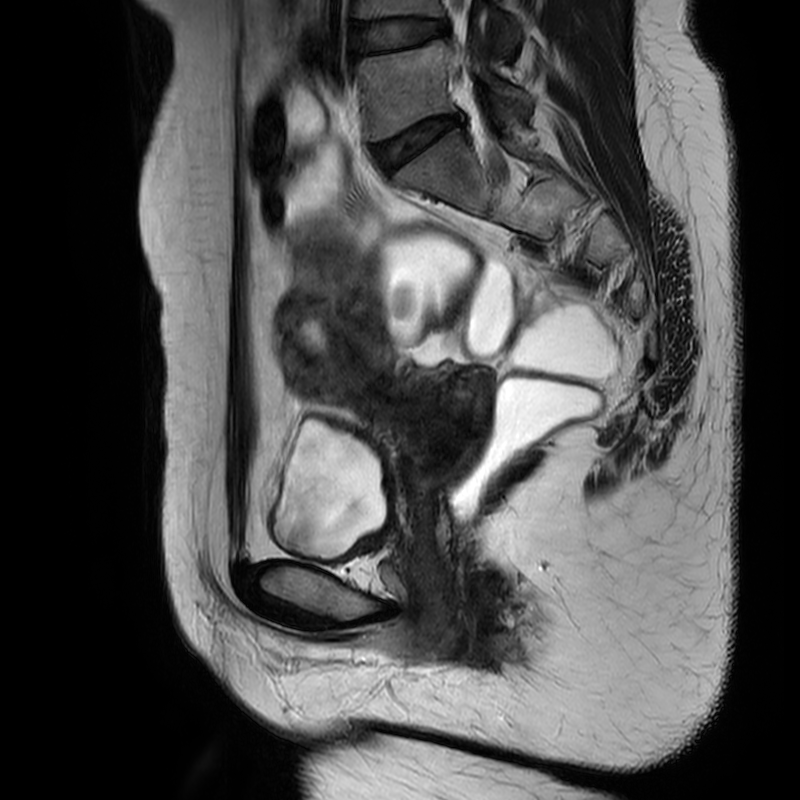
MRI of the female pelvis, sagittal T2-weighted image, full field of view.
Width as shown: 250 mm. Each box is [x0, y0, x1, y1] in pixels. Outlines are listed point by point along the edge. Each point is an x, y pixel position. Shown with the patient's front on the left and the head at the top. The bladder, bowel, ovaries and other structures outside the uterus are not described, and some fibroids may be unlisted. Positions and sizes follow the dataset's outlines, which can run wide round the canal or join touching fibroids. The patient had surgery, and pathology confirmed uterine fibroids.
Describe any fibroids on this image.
There is a 2.0 x 1.4 cm fibroid at the posterior fundus at (333, 256). It is larger on neighboring slices. It is T2 isointense to the myometrium.
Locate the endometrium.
Box [298, 321, 325, 353].
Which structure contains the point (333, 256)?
Fibroid.
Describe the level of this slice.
Level: through the endometrial canal.